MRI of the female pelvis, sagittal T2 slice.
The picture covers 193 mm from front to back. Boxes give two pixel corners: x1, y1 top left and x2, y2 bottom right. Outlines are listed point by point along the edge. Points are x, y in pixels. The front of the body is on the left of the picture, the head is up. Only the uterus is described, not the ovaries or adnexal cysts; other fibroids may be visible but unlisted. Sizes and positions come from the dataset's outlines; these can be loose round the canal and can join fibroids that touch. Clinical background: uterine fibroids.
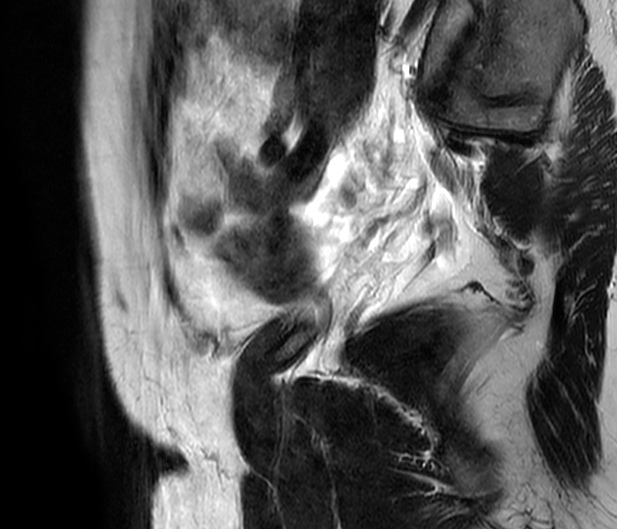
The slice passes through a fibroid, away from the endometrium. There is a 3.5 x 3.0 cm leiomyoma. It is larger on neighboring slices.